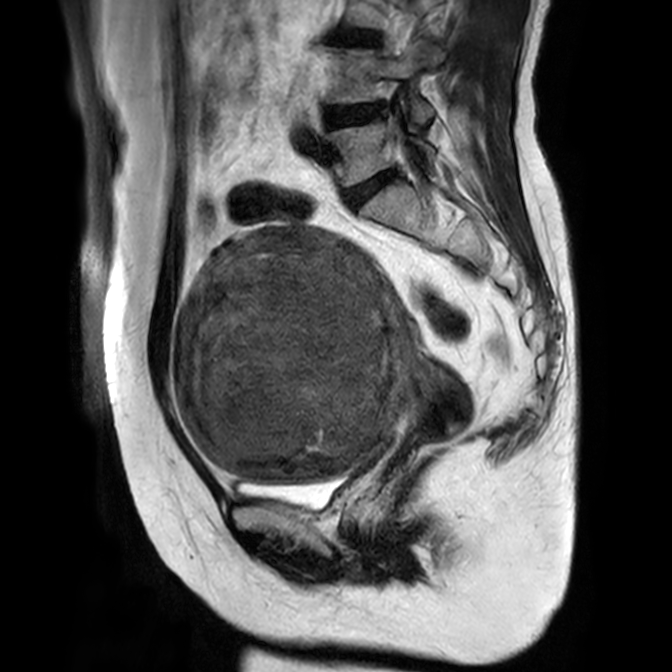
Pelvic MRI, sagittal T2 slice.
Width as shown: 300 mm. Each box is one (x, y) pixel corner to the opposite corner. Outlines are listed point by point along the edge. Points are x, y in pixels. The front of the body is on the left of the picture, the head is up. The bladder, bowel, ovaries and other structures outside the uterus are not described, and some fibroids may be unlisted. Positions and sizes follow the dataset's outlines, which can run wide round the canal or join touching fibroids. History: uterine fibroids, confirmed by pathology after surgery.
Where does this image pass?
The plane lies through the myometrium, with the endometrium out of plane.
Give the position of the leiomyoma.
Box (190, 256) to (387, 461).
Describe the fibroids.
There is a 10.2 x 9.5 cm leiomyoma. It is T2 isointense to the myometrium.